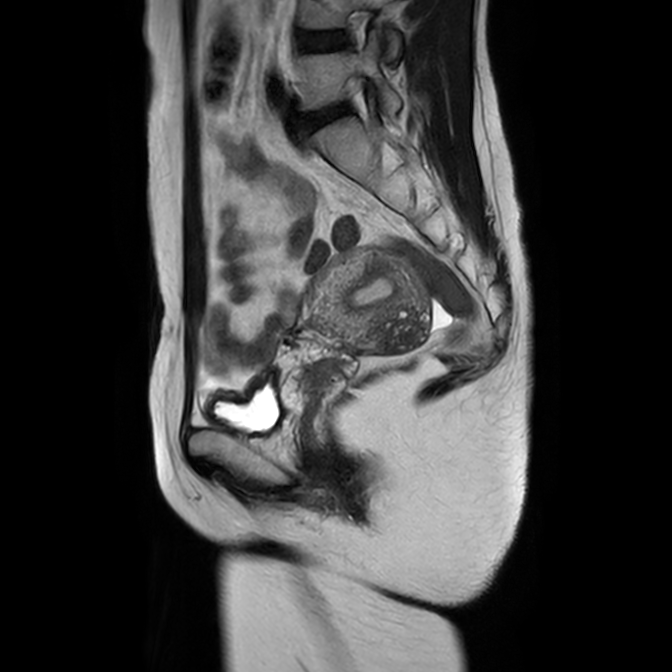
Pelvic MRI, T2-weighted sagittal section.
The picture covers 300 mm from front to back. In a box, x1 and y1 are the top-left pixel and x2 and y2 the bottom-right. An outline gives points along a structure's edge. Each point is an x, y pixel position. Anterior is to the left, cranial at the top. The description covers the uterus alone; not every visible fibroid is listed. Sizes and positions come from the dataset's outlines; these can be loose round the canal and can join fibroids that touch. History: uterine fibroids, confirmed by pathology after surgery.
Findings: Level: through the endometrial canal. A 27 x 21 mm intramural/subserosal fibroid is seen in the posterior body just below the fundus. It lies mostly within the myometrium and has a subserosal part.
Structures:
- Uterus: box x1=300 y1=247 x2=433 y2=353
- Endometrial canal: box x1=352 y1=279 x2=392 y2=304
- Fibroid: box x1=372 y1=305 x2=430 y2=353
Impression: Intramural/subserosal uterine fibroid, 27 x 21 mm in this plane.